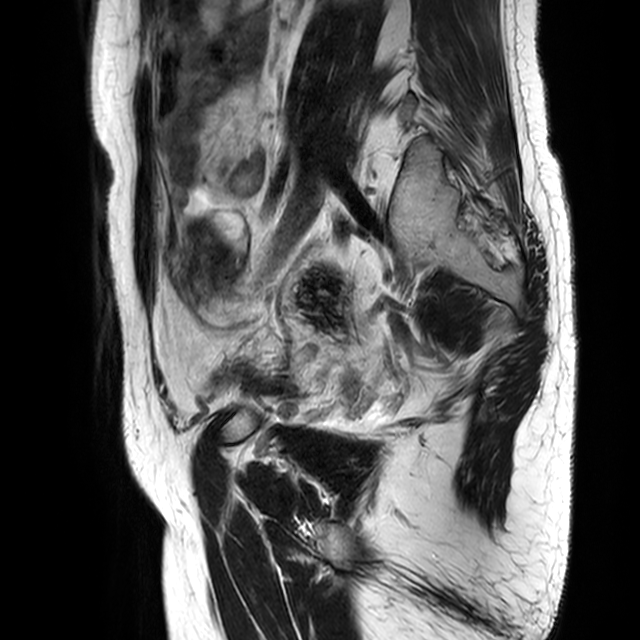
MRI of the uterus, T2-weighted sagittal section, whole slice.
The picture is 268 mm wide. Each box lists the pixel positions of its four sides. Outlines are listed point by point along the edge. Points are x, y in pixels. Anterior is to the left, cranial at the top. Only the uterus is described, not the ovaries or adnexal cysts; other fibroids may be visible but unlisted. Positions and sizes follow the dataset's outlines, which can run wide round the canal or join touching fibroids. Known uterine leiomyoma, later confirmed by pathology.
Level: through the lateral part of the uterus, away from the endometrium.
Positions:
- Uterus with any fibroids: box left=180, top=215, right=242, bottom=296